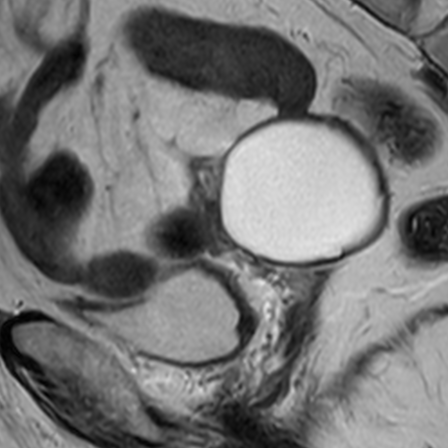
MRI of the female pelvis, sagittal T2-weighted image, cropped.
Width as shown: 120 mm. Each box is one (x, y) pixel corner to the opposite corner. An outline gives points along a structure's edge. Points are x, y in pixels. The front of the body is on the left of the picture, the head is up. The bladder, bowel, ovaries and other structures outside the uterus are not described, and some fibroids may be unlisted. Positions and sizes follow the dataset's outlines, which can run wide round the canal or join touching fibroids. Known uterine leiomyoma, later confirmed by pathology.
The plane lies through the lateral part of the uterus.
Uterus with any fibroids: outline 199,158 205,158 215,174 215,214 233,242 233,248 219,253 210,252 205,219 192,201 197,179 194,161.